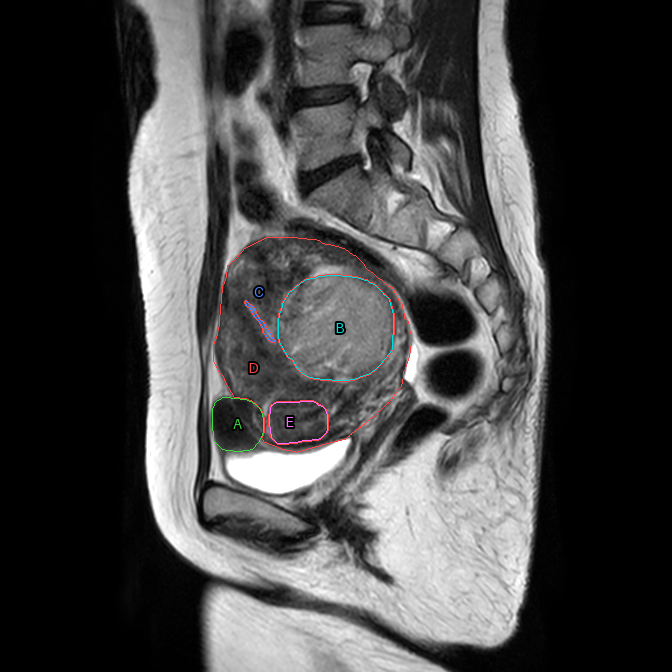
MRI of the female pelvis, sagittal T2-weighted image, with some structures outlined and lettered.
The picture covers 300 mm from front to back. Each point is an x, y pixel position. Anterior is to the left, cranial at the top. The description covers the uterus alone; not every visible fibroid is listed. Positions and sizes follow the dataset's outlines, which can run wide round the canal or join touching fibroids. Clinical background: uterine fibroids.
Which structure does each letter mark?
A: fibroid 2
B: fibroid 1
C: endometrium
D: myometrium
E: fibroid 3
Level: through the body of the uterus and its endometrium. At least three fibroids are seen. Fibroid 1 at (340, 328): 54 x 50 mm, intermediate T2 signal. Fibroid 2 at (238, 424): 27 x 26 mm, subserosal, T2 hypointense to the myometrium. Fibroid 3 at (290, 422): 28 x 24 mm, intramural, T2 isointense to the myometrium.